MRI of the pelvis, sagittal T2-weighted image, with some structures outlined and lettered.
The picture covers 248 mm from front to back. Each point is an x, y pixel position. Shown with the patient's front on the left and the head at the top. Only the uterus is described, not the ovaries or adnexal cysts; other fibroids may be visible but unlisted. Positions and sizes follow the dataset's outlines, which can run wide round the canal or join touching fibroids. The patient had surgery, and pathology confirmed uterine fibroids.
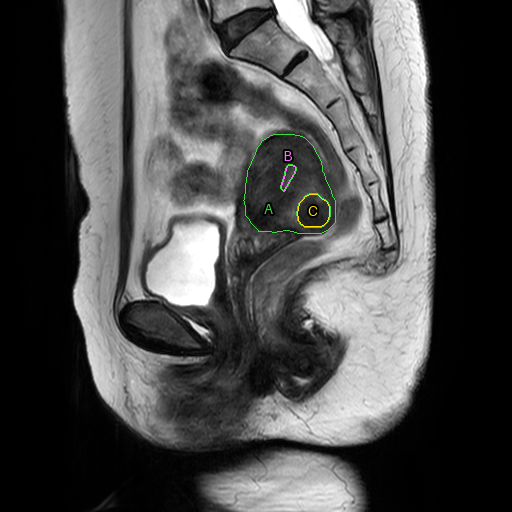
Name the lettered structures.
A: myometrium
B: endometrium
C: fibroid
The slice passes through the endometrial canal. An intramural fibroid in the posterior body at (313, 211) measures 1.7 x 1.6 cm.